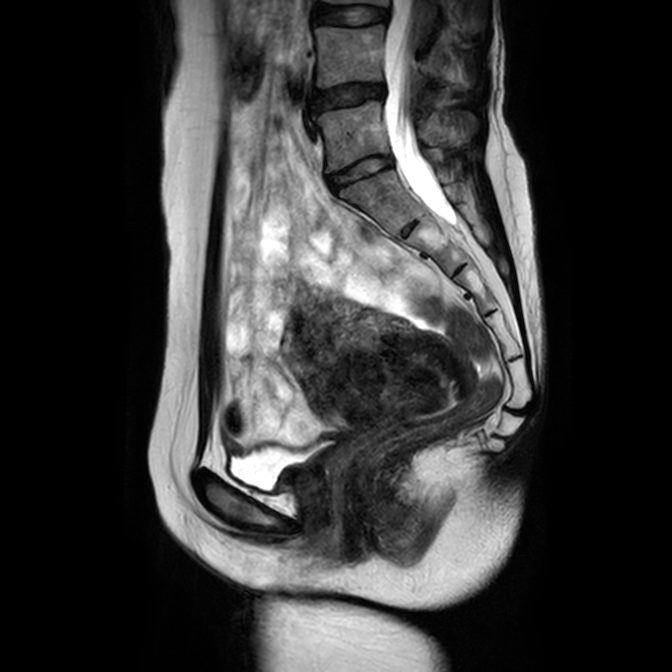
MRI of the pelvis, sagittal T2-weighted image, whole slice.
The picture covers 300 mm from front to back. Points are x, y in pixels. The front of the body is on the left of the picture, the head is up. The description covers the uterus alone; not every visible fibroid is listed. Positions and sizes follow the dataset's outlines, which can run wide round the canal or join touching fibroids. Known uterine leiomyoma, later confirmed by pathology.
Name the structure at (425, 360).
Endocervical canal.
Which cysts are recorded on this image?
There is a nabothian cyst of 4 mm.
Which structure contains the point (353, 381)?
Fibroid.
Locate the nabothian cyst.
(443, 384).
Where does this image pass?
Level: through the cervix and its canal but beside the endometrium.
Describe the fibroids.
A 3.5 x 3.1 cm intramural fibroid is seen. It is hypointense to the myometrium on T2.